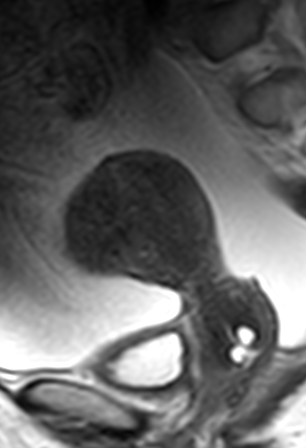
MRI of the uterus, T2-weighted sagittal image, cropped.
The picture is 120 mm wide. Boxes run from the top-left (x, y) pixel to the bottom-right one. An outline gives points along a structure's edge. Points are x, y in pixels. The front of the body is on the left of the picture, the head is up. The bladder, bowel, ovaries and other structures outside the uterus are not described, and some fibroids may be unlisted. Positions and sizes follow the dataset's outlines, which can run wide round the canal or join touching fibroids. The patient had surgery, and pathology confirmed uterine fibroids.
This image runs through the endocervical canal, with the endometrium out of plane. There is a 3.7 x 3.5 cm intramural/subserosal fibroid. It lies mostly within the myometrium and has a subserosal part. It is about isointense to the myometrium on T2. At least two nabothian cysts are seen, the largest 1.0 cm.